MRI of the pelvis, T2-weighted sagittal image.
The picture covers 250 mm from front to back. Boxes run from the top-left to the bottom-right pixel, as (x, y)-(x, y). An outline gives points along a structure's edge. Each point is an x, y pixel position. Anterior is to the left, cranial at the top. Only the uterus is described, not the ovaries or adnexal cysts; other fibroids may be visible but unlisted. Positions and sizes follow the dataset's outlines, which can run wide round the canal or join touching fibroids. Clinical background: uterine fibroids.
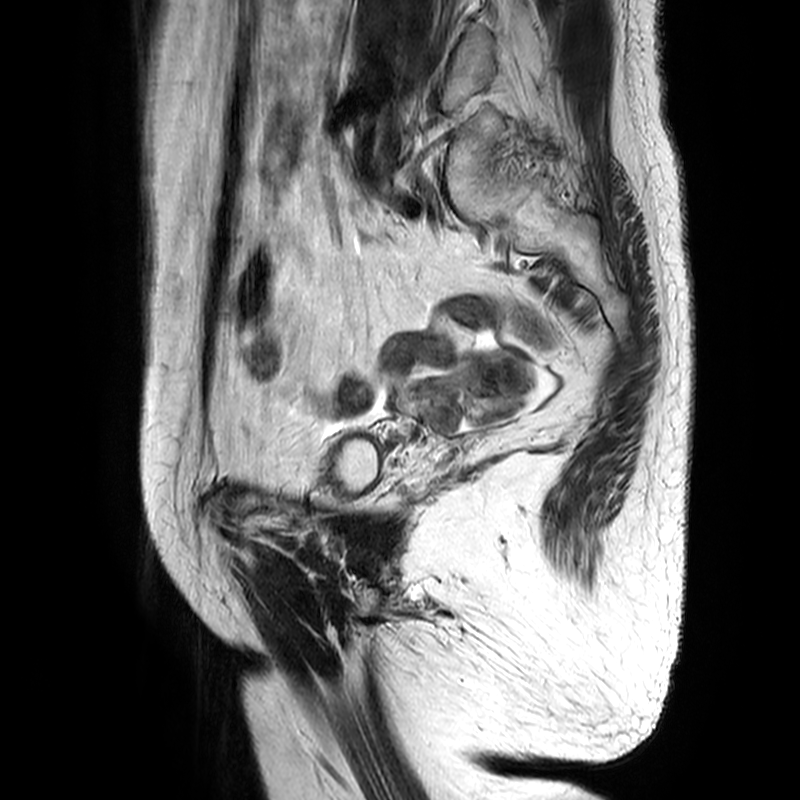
The slice passes through the lateral part of the uterus.
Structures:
- Whole uterus: outline (504, 346) (521, 350) (533, 374) (533, 384) (515, 411) (482, 423) (465, 415) (448, 433) (405, 413) (403, 395) (416, 379) (438, 375)